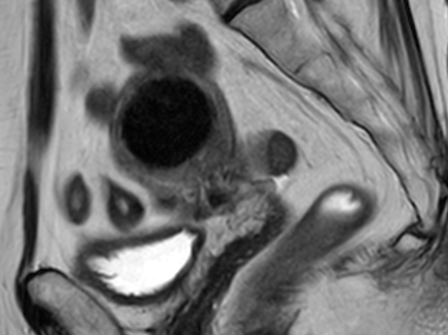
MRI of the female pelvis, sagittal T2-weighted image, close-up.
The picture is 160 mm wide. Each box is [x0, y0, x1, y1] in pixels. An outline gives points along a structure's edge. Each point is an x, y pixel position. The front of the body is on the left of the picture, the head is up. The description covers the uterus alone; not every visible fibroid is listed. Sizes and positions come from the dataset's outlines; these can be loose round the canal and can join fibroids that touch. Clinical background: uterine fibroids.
Findings: This image runs through the lateral part of the uterus. This slice shows at least four fibroids. Fibroid 1: 35 x 31 mm, intramural, T2 hypointense to the myometrium. Fibroid 2: 7 x 6 mm, intramural. Fibroid 3: 6 x 5 mm. Fibroid 4: 6 x 5 mm, intramural/subserosal.
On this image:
- Uterus with any fibroids: outline 149,65 188,68 221,92 250,174 245,197 227,214 190,220 164,213 142,182 114,165 117,97 125,81
- Fibroid 1: outline 172,78 195,85 207,97 214,124 204,143 189,159 153,168 129,153 122,135 122,113 143,85
- Fibroid 2: box [210, 193, 227, 207]
- Fibroid 3: box [161, 196, 175, 207]
- Fibroid 4: box [196, 208, 210, 220]
Impression: Multiple uterine fibroids, the largest 35 x 31 mm in this plane.